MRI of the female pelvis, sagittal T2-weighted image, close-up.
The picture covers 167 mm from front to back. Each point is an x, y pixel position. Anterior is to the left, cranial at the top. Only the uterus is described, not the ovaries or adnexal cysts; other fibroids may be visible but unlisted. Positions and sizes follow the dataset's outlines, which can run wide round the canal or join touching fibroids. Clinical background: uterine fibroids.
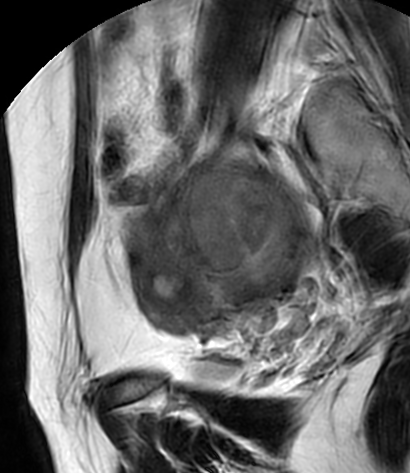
Level: through the myometrium, at the margin of the endometrial canal. A 3.9 x 3.5 cm leiomyoma is seen in the posterior body. This slice cuts it off-center. It is about isointense to the myometrium on T2.
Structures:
- Myometrium: (205, 301)
- Endometrium: (161, 285)
- Leiomyoma: (233, 218)